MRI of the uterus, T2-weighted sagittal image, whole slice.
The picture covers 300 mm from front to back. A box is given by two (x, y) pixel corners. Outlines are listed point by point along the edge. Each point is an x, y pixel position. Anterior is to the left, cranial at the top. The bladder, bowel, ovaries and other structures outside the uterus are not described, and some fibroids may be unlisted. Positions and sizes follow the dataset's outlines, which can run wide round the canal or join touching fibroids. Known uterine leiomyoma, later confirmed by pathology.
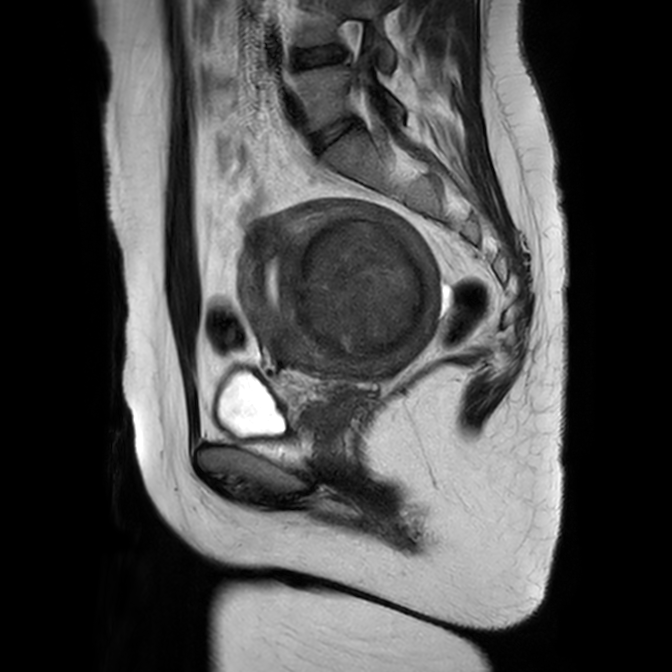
Level: through the body of the uterus and its endometrium. Two myomas are recorded on this image. Myoma 1 at (360, 291): 62 x 60 mm, intramural, in the posterior uterine body, T2 isointense to the myometrium. Myoma 2 at (258, 240): 20 x 14 mm, intramural/subserosal, at the anterior fundus, T2 hypointense to the myometrium.